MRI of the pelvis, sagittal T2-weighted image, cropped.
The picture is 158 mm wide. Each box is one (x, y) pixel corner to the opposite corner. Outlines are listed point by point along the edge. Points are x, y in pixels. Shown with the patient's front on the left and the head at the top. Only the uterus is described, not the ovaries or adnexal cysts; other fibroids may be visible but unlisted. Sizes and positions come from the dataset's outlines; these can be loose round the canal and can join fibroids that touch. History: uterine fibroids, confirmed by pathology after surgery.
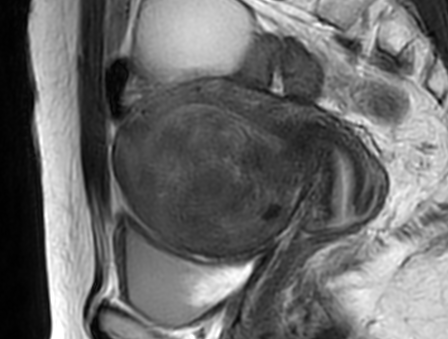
This image runs through the endocervical canal, with the endometrium out of plane. This slice shows at least two fibroids. Fibroid 1: 5.4 x 4.2 cm, T2 isointense to the myometrium. Fibroid 2: 1.0 x 0.6 cm.
The uterus occupies outline 224,78 300,97 346,126 370,163 368,210 322,228 293,225 230,254 181,248 144,224 129,209 114,172 119,126 143,101 191,82.
The endocervical canal is seen at outline 335,147 348,154 354,174 353,215 345,221 335,221 336,215 332,210 332,195 337,173 334,157.
Fibroid 1 is seen at outline 186,106 223,111 279,142 269,200 279,205 274,215 214,223 187,219 168,206 147,139 153,125.
Fibroid 2 lies at box (119, 121) to (147, 135).